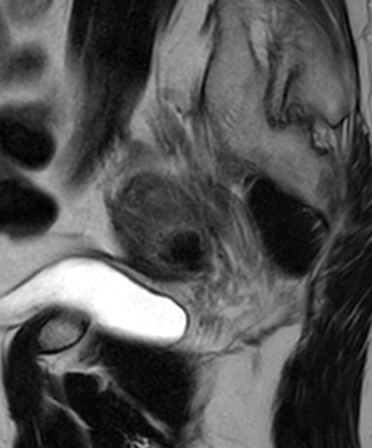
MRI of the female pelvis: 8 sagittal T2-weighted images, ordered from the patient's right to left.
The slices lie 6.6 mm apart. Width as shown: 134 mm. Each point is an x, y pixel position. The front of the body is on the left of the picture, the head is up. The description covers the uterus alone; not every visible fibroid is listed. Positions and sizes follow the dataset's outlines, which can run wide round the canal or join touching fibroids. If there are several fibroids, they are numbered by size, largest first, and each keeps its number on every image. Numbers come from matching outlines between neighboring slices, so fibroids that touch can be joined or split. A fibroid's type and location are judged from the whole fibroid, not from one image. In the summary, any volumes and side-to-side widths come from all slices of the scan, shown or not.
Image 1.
The slice passes through the right lateral part of the uterus. At least one fibroid is seen. Fibroid 3: 16 x 14 mm, T2 hypointense to the myometrium. Points: myometrium (148, 209), fibroid 3 (186, 247).
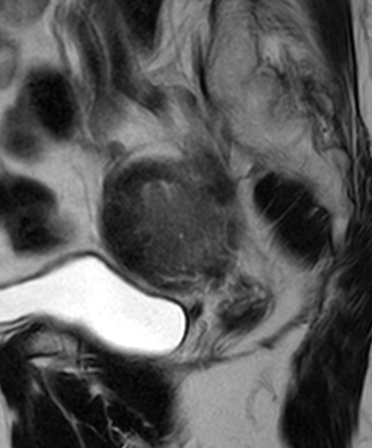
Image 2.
The plane lies through the right lateral part of the uterus. At least one fibroid is seen. Fibroid 2: 12 x 10 mm, T2 hypointense to the myometrium. Points: myometrium (154, 217), fibroid 2 (223, 188).
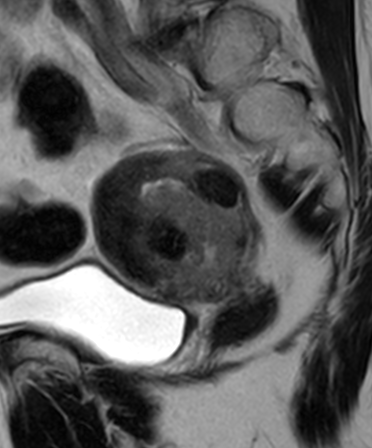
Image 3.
Level: through the uterine canal. This slice shows at least three fibroids. Fibroid 1: 18 x 14 mm, T2 hypointense to the myometrium. Fibroid 2: 19 x 12 mm, T2 hypointense to the myometrium. Fibroid 5: 4 x 4 mm. Points: myometrium (239, 302), uterine canal (206, 254), fibroid 1 (165, 238), fibroid 2 (213, 184), fibroid 5 (240, 242).
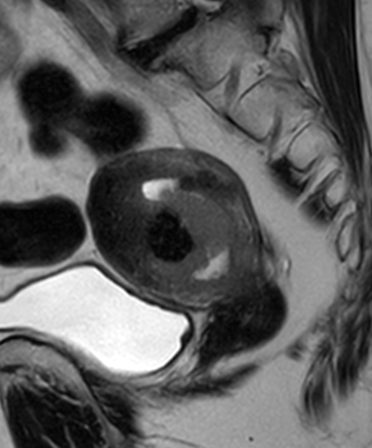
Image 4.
The plane lies through the uterine canal. Two fibroids are recorded on this image. Fibroid 1: 21 x 16 mm. Fibroid 2: 14 x 7 mm. Both are hypointense to the myometrium on T2. Points: myometrium (245, 308), uterine canal (part 1) (217, 266), uterine canal (part 2) (151, 188), fibroid 1 (169, 239), fibroid 2 (207, 177).
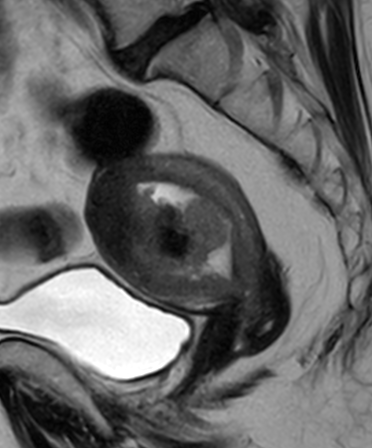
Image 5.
Level: through the uterine canal. One fibroid is recorded on this image. Fibroid 1: 20 x 13 mm, T2 hypointense to the myometrium. Points: myometrium (245, 316), uterine canal (220, 260), fibroid 1 (173, 243).
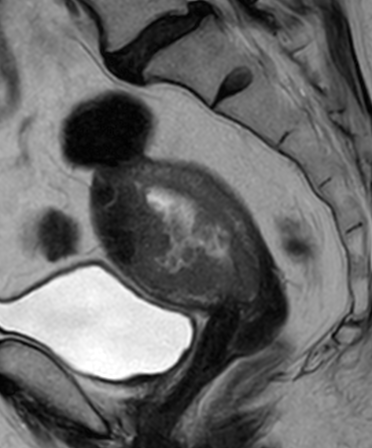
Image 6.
Level: through the uterine canal. Points: myometrium (246, 297), uterine canal (192, 232).
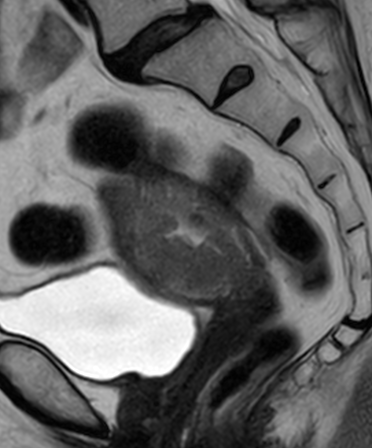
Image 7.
Level: through the uterine canal. At least one fibroid is seen. Fibroid 4: 6 x 5 mm. Points: myometrium (232, 266), uterine canal (181, 229), fibroid 4 (195, 220).
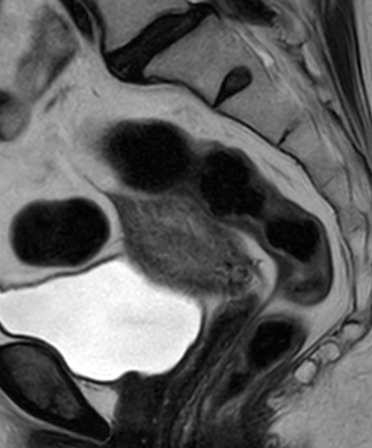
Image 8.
Level: through the left lateral part of the uterus, away from the endometrium. Points: myometrium (170, 240).
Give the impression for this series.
At least five fibroids are recorded. Fibroid 1, the largest (image 4): 21 x 16 mm, T2 hypointense to the myometrium. Fibroid 2 (image 3): 19 x 12 mm, T2 hypointense to the myometrium. Fibroid 3 (image 1): 16 x 14 mm, T2 hypointense to the myometrium. The fibroids together take up about 7 mL.